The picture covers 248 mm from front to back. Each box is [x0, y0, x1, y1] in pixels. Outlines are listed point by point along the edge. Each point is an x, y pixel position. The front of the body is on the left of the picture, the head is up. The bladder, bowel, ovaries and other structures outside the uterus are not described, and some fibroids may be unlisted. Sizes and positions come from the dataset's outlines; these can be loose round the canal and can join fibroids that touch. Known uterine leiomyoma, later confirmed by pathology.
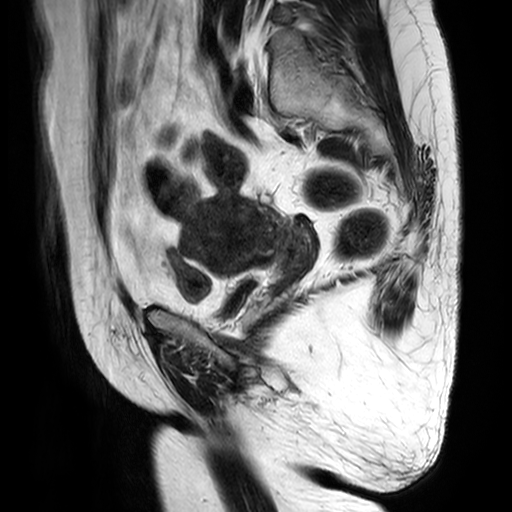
MRI of the female pelvis, sagittal T2-weighted image, whole slice.
The plane lies through the myometrium, at the margin of the endometrial canal. At least three myomas are seen. Myoma 1 at (215, 265): 10 x 6 mm, intramural, high in the anterior body, near the fundus. Myoma 2 at (259, 259): 7 x 4 mm, intramural, in the anterior isthmus. Myoma 3 at (205, 242): 3 x 3 mm.